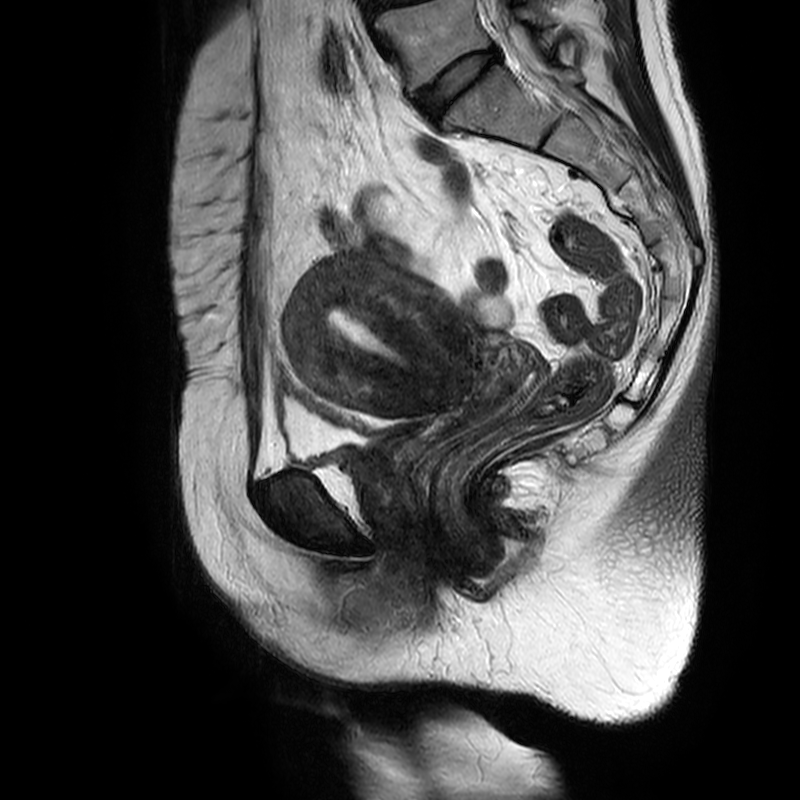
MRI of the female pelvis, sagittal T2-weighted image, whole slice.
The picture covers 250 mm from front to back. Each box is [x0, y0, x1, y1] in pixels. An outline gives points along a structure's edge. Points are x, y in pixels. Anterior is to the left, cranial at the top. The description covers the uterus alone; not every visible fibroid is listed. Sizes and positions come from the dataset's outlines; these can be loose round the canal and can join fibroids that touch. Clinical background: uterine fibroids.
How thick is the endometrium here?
Endometrial thickness is about 6 mm here.
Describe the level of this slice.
This image runs through the endometrial canal.
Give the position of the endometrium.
Outline 335,311 353,317 372,330 385,346 401,356 407,364 404,365 386,354 364,349 352,341 329,321 329,315.